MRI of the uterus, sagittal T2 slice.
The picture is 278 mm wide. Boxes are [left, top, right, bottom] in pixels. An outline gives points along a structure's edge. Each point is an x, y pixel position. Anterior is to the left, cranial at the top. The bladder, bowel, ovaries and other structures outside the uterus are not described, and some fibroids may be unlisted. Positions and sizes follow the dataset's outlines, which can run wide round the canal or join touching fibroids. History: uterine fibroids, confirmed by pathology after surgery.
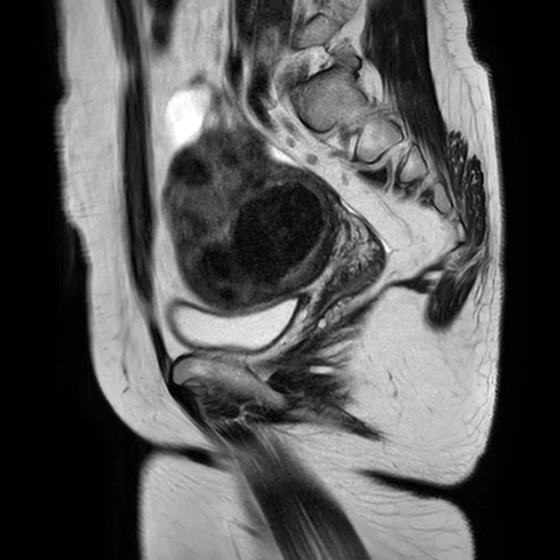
The plane lies through the lateral part of the uterus. This slice shows at least four leiomyomas. Leiomyoma 1: 70 x 44 mm. Leiomyoma 2: 22 x 16 mm. Leiomyoma 3: 10 x 8 mm. Leiomyoma 4: 12 x 7 mm, intramural. All are hypointense to the myometrium on T2.
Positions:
- Uterus: outline 233,126 257,131 266,154 277,163 314,174 340,221 326,266 310,284 251,308 214,306 186,286 162,209 162,191 173,157 205,130
- Leiomyoma 1: outline 284,183 300,184 316,197 322,207 322,227 315,248 271,286 252,284 241,268 239,275 231,280 206,278 197,268 206,244 217,241 233,248 233,234 241,207 248,199
- Leiomyoma 2: outline 186,146 191,146 194,148 196,158 206,167 210,175 210,181 208,184 197,187 189,187 172,172 170,164 173,157
- Leiomyoma 3: box [220, 150, 238, 168]
- Leiomyoma 4: box [243, 172, 264, 187]